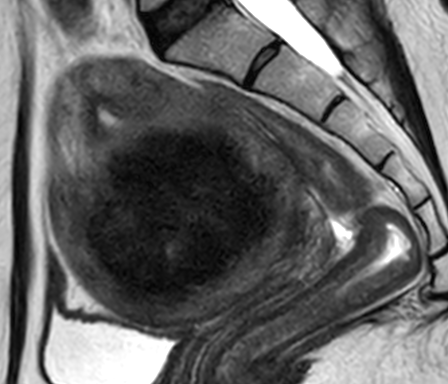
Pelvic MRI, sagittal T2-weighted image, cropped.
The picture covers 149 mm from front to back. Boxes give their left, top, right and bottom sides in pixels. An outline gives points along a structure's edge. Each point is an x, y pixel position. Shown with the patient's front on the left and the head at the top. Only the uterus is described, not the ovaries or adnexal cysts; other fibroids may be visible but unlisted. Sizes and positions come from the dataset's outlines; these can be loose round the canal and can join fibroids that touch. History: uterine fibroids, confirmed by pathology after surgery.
The slice passes through the myometrium, at the margin of the endometrial canal. There is a 65 x 59 mm fibroid. It is hypointense to the myometrium on T2.
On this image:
- Uterus with any fibroids: box left=47, top=58, right=337, bottom=329
- Endometrium: outline (98, 108) (110, 116) (116, 116) (115, 121) (106, 129) (104, 121) (100, 119)
- Fibroid: box left=86, top=122, right=273, bottom=303